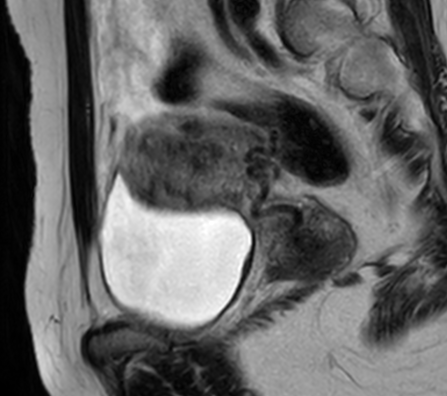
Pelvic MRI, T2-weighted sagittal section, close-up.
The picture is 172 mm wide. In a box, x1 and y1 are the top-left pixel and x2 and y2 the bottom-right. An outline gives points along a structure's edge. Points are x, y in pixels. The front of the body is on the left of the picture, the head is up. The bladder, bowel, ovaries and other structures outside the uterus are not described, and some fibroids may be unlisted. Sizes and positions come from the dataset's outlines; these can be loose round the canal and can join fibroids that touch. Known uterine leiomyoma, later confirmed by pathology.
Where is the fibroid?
Box x1=178 y1=121 x2=202 y2=136.
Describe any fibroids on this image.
A 10 x 7 mm intramural fibroid is seen high in the posterior body, near the fundus at (191, 128).
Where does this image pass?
Level: through the myometrium, at the margin of the endometrial canal.
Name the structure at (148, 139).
Endometrial canal.